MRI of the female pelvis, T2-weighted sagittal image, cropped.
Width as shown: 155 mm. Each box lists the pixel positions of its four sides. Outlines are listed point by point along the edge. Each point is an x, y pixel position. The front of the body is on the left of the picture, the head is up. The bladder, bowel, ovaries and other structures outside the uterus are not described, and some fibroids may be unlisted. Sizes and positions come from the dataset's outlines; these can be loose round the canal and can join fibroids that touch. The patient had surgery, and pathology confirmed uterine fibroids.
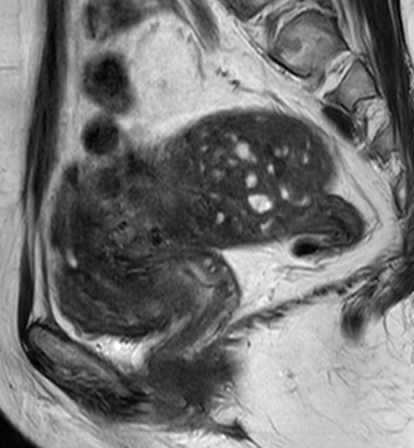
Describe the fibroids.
There is a 5.5 x 4.9 cm subserosal fibroid. It is mostly exophytic. This slice cuts it off-center. It is heterogeneous on T2, with areas of lower and higher signal.
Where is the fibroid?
Box left=199, top=109, right=331, bottom=232.
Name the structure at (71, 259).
Endometrium.
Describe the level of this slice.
The slice passes through the myometrium, at the margin of the endometrial canal.